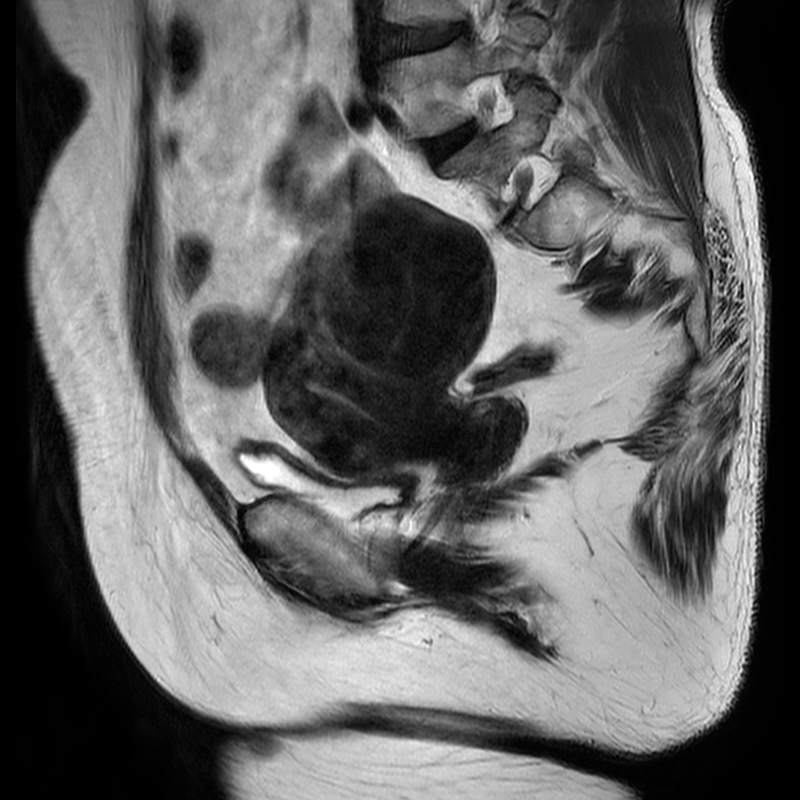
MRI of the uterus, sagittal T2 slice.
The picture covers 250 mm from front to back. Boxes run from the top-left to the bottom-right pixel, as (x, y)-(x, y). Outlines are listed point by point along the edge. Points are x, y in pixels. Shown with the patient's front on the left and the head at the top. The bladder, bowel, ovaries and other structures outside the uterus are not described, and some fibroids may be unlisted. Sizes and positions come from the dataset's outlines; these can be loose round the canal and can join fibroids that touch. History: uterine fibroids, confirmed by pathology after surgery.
The plane lies through the endometrial canal. At least two leiomyomas are seen. Leiomyoma 1 at (400, 285): 60 x 58 mm, intramural/subserosal, in the posterior body, heterogeneous T2 signal. Leiomyoma 2 at (346, 456): 23 x 15 mm, intramural/subserosal, low in the anterior body, near the isthmus, heterogeneous T2 signal. The endometrium is about 3 mm thick on this image.